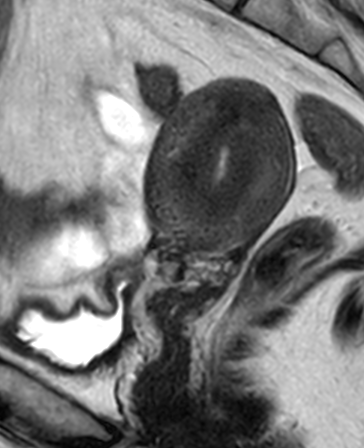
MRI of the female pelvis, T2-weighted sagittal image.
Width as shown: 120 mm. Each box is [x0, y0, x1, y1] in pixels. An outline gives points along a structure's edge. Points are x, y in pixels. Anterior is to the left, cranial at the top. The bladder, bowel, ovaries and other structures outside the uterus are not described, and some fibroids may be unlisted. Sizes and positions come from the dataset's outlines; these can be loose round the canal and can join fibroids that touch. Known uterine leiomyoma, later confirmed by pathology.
This image runs through the myometrium, at the margin of the endometrial canal.
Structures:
- Uterus: outline 226,77 252,80 273,94 293,142 293,186 234,259 160,258 149,249 158,231 145,205 149,152 184,97
- Endometrium: outline 225,145 228,145 228,154 223,166 223,175 213,190 220,149